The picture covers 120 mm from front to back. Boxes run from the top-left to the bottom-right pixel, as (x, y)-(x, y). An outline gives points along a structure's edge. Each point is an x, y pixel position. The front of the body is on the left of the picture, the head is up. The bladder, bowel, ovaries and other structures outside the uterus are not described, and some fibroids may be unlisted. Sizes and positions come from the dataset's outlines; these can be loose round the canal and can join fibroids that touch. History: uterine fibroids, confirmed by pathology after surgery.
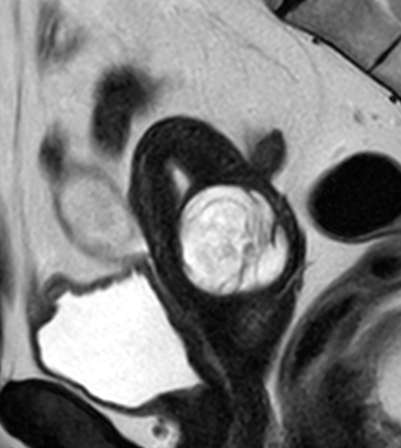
MRI of the female pelvis, sagittal T2-weighted image, magnified view.
This image runs through the body of the uterus and its endometrium. There is a 36 x 34 mm fibroid.